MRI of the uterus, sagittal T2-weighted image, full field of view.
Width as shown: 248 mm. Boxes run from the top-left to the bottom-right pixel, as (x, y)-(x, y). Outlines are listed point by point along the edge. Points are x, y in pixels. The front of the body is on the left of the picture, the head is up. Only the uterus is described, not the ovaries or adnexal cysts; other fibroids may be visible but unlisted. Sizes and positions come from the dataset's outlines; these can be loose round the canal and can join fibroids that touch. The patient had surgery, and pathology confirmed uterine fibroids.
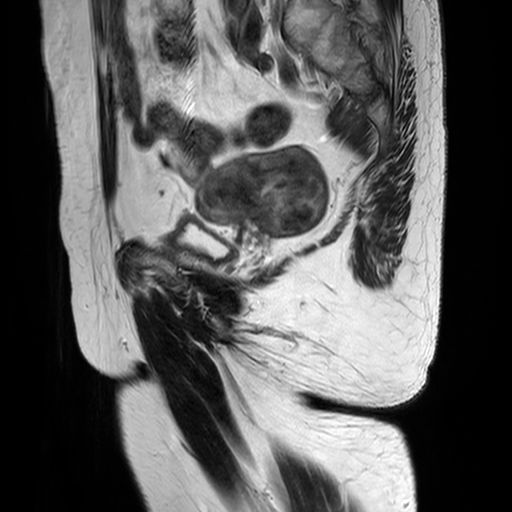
The plane lies through a fibroid, away from the endometrium. There is a 6.5 x 4.6 cm leiomyoma.
The leiomyoma lies at outline (294, 144) (317, 159) (325, 176) (325, 211) (310, 230) (271, 237) (247, 221) (212, 223) (198, 213) (196, 191) (212, 171) (247, 152).